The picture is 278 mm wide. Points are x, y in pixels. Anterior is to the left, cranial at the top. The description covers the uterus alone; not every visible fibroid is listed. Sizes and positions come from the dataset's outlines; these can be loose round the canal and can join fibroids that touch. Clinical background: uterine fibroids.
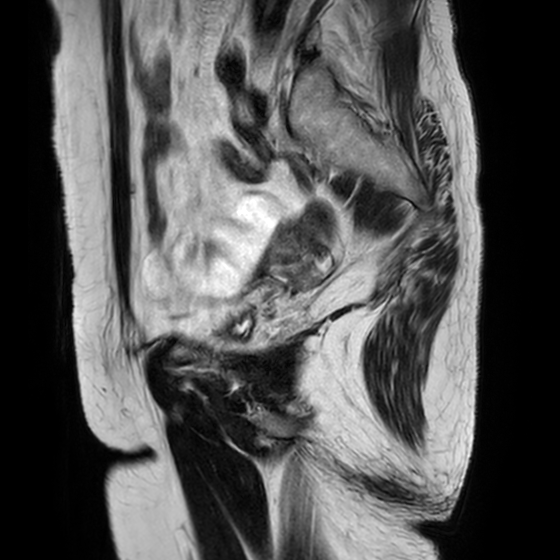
MRI of the female pelvis, T2-weighted sagittal image, whole slice.
The slice passes through the lateral part of the uterus.
The myometrium lies at (304, 238).